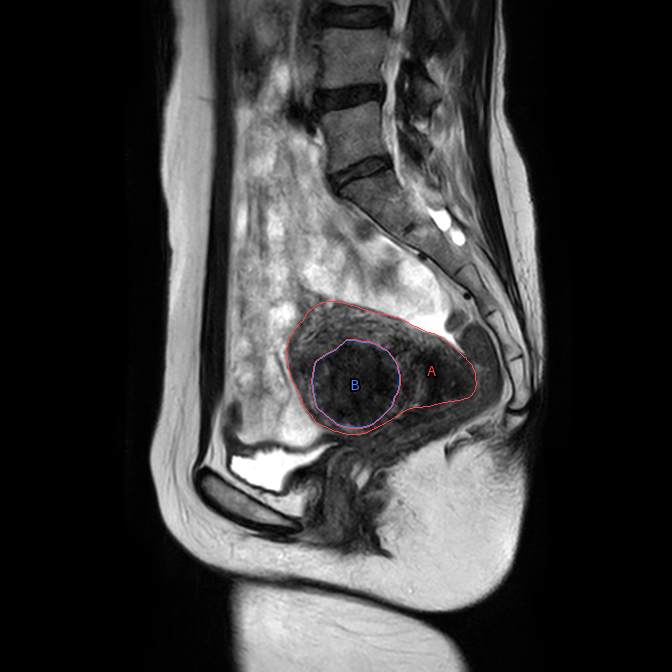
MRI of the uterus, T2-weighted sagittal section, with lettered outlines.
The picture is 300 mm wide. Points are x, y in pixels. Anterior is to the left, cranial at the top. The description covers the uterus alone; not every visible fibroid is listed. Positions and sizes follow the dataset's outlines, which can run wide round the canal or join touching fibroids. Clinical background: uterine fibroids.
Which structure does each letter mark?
A: myometrium
B: fibroid
The plane lies through the lateral part of the uterus. An intramural fibroid measures 41 x 39 mm. It reaches the serosa. On T2 it is hypointense relative to the myometrium.